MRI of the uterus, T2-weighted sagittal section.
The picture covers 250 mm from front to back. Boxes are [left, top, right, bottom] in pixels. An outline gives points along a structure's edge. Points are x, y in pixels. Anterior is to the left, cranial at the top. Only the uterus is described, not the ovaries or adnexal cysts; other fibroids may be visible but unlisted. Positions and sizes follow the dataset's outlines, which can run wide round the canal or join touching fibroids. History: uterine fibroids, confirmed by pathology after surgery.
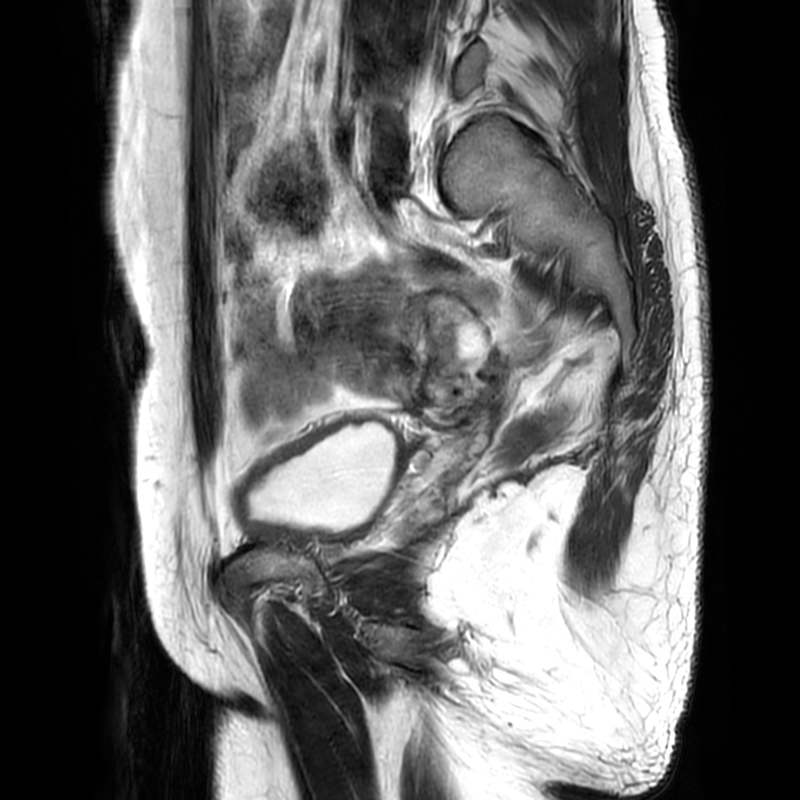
This image runs through the lateral part of the uterus.
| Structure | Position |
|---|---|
| uterus with any fibroids | box [292, 271, 466, 404] |